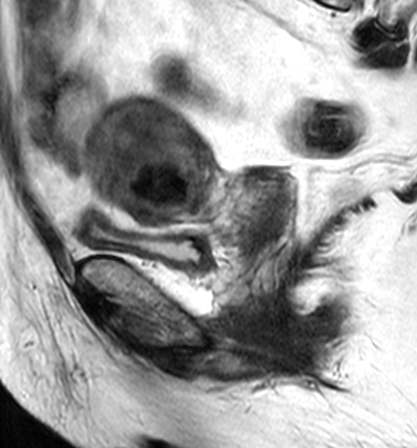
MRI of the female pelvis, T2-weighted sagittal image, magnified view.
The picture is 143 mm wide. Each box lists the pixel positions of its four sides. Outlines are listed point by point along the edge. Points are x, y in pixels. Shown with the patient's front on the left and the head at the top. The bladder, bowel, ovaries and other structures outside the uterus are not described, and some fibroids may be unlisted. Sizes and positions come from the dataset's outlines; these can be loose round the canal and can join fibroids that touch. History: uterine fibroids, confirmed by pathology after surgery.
This image runs through the lateral part of the uterus. There is a 21 x 15 mm intramural fibroid at (161, 183). On T2 it is hypointense relative to the myometrium.